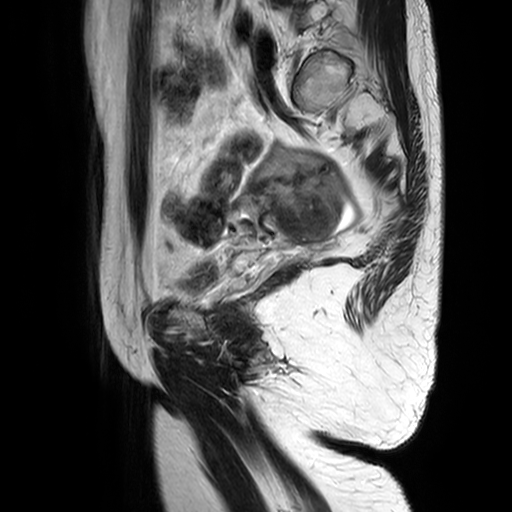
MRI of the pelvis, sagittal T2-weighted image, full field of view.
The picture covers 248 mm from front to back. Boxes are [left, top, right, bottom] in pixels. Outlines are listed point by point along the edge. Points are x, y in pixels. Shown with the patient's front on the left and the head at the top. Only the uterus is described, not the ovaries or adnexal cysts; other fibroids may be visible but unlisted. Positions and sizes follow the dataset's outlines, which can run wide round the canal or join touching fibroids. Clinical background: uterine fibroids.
This image runs through the lateral part of the uterus, away from the endometrium. There is a 35 x 26 mm leiomyoma. It is T2 hypointense to the myometrium.